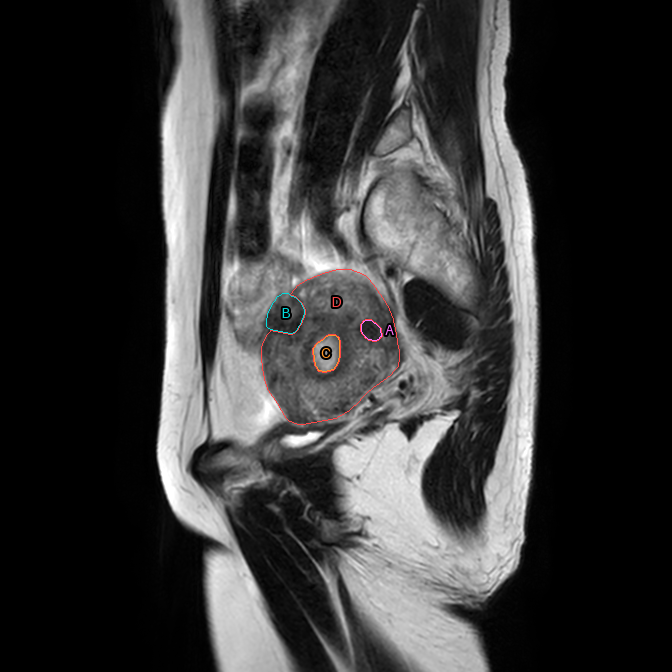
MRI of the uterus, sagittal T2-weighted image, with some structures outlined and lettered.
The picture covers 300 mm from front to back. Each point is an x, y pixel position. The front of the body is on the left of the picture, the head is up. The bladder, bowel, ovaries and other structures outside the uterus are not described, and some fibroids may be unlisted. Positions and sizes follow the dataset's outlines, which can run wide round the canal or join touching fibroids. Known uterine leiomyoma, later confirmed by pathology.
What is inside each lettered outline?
A: myoma 2
B: myoma 1
C: endometrial canal
D: myometrium
The slice passes through the body of the uterus and its endometrium. At least two myomas are seen. Myoma 1 at (286, 313): 1.9 x 1.8 cm, intramural/subserosal, at the anterior fundus. Myoma 2 at (371, 331): 1.1 x 0.8 cm, intramural, low in the posterior body, near the isthmus, T2 hypointense to the myometrium. Myoma 1 bulges the serosal contour.